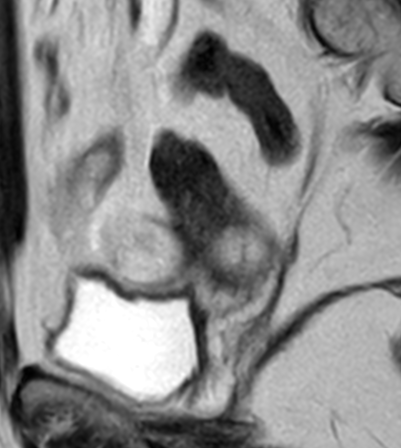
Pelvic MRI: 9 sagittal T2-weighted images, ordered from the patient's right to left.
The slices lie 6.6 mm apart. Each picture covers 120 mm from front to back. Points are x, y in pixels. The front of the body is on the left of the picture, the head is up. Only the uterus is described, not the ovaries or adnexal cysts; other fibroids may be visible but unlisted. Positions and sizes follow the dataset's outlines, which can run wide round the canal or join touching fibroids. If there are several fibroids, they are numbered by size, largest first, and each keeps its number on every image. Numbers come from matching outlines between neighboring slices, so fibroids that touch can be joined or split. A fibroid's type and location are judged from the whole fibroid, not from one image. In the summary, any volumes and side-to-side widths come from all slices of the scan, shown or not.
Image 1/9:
The plane lies through the right lateral part of the uterus, away from the endometrium. One myoma is recorded on this image. Myoma 1: 1.8 x 1.7 cm. Points: myometrium (185, 173), myoma 1 (241, 251).
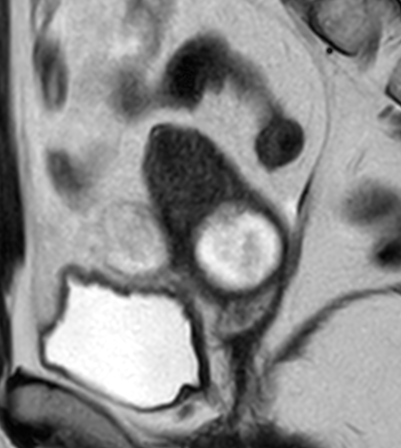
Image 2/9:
The slice passes through the right lateral part of the uterus, away from the endometrium. At least one myoma is seen. Myoma 1: 2.9 x 2.8 cm. Points: myometrium (186, 175), myoma 1 (236, 246).
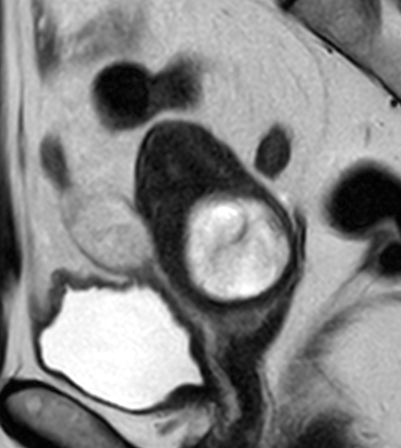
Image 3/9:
This image runs through the right lateral part of the uterus. One myoma is recorded on this image. Myoma 1: 3.5 x 3.3 cm. Points: myometrium (180, 161), myoma 1 (234, 248).
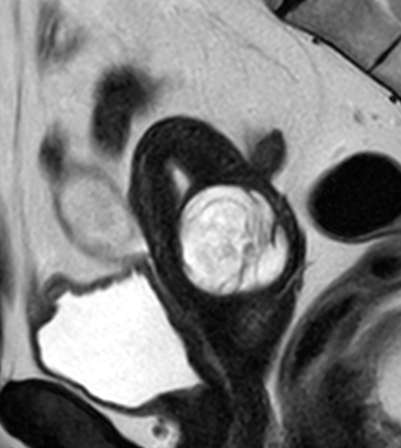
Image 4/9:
The slice passes through the endometrial canal. At least one myoma is seen. Myoma 1: 3.6 x 3.4 cm. Points: cervical stroma (243, 329), endometrial canal (181, 180), myoma 1 (229, 239).
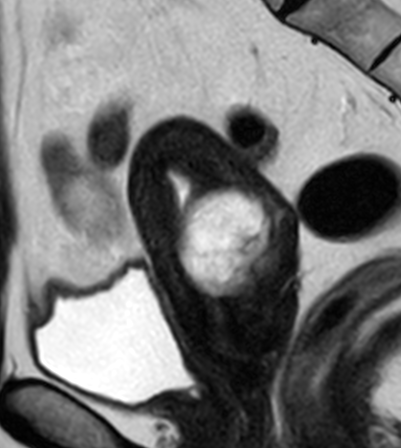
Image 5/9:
The slice passes along the endocervical canal and up the endometrial canal. Size of the uterus in this plane: 8.6 x 4.7 cm, myomas included. One myoma is recorded on this image. Myoma 1: 3.6 x 3.1 cm. Points: cervical stroma (256, 322), endocervical canal (part 1) (218, 342), endocervical canal (part 2) (273, 354), endometrial canal (181, 183), myoma 1 (229, 239).
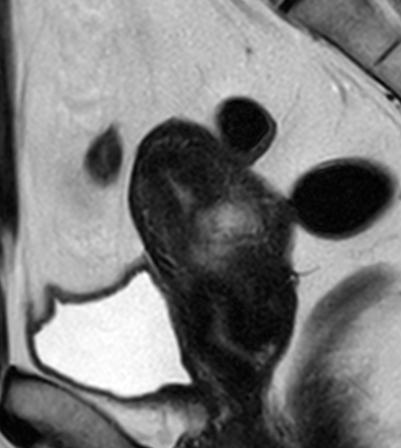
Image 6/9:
This image runs along the endocervical canal and up the endometrial canal. At least one myoma is seen. Myoma 1: 2.6 x 2.2 cm. Points: myometrium (258, 294), endocervical canal (259, 359), endometrial canal (185, 196), myoma 1 (219, 234).
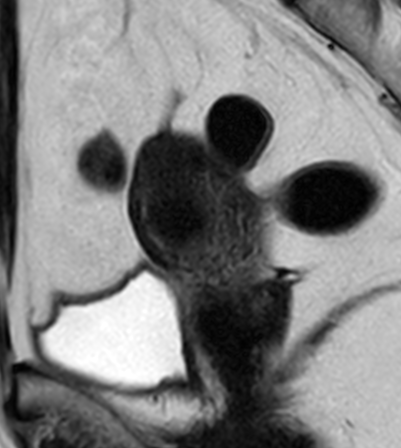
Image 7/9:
This image runs through the myometrium beside the endometrial canal. One myoma is recorded on this image. Myoma 2: 2.0 x 1.6 cm, intramural, T2 hypointense to the myometrium. Points: myometrium (233, 229), myoma 2 (176, 213).
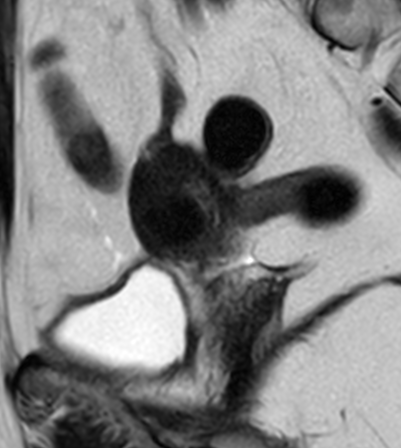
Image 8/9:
Level: through the left lateral part of the uterus, away from the endometrium. One myoma is recorded on this image. Myoma 2: 1.6 x 1.2 cm, intramural, T2 hypointense to the myometrium. Points: myometrium (166, 175), myoma 2 (171, 226).
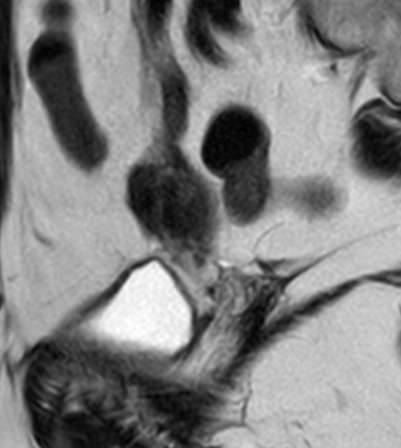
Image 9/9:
This image runs through the left lateral part of the uterus, away from the endometrium. Points: myometrium (175, 201).
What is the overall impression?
- Uterine size with any fibroids: about 8.6 x 4.7 x 5.9 cm, 100 mL.
- There are at least two myomas.
- Myoma 1, the largest (image 4): 3.6 x 3.4 x 4.0 cm.
- Myoma 2 (image 7): 2.0 x 1.6 cm, intramural, T2 hypointense to the myometrium.
- Total myoma volume is about 28 mL.
- Pathology after surgery confirmed uterine fibroids.